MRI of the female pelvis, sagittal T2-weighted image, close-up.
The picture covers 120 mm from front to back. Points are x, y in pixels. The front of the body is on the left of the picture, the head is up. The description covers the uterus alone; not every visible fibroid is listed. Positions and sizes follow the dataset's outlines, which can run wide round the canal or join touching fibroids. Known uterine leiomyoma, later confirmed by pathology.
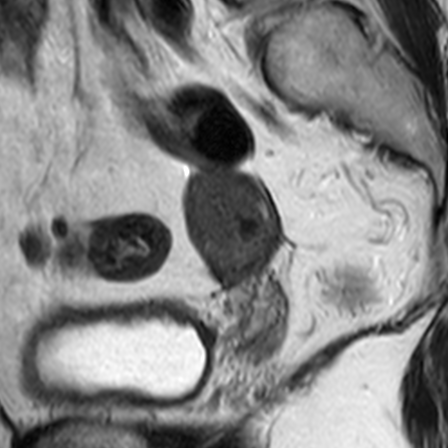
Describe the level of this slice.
This image runs through the lateral part of the uterus.
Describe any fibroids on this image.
An intramural fibroid at (246, 224) measures 7 x 6 mm.
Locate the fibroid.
(246, 224).